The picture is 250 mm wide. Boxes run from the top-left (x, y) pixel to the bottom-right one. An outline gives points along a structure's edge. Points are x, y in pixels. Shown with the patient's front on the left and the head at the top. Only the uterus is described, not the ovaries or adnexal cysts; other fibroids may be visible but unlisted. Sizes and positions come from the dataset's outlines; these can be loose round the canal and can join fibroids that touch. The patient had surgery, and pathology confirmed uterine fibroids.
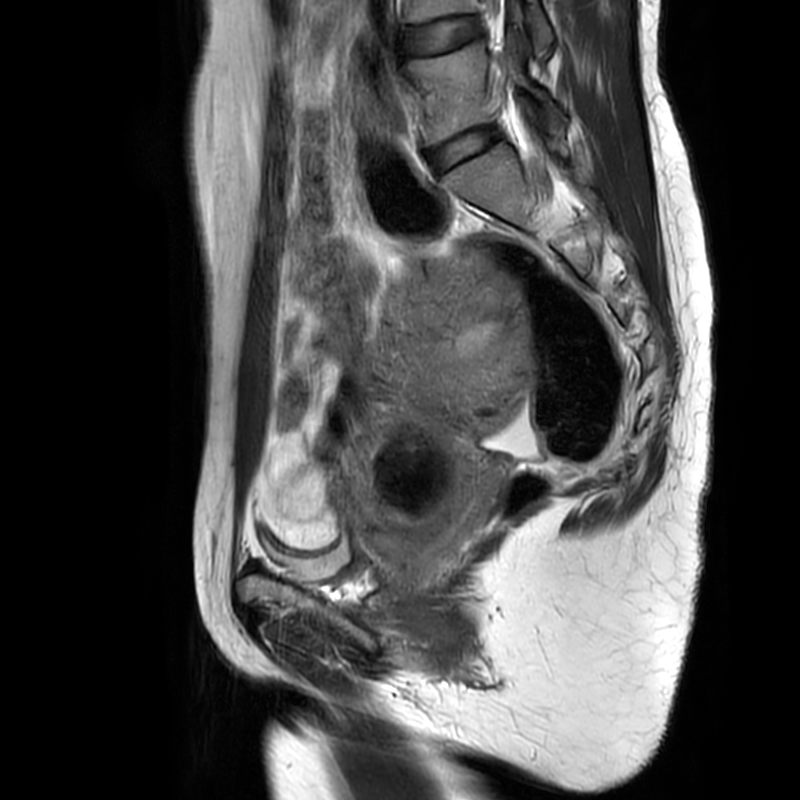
MRI of the pelvis, sagittal T2-weighted image, whole slice.
Findings: The plane lies through the body of the uterus and its endometrium. A 3.0 x 2.6 cm fibroid is seen at (414, 473). This slice cuts it off-center. On T2 it is hypointense relative to the myometrium.
Impression: Uterine fibroid, 3.0 x 2.6 cm in this plane.